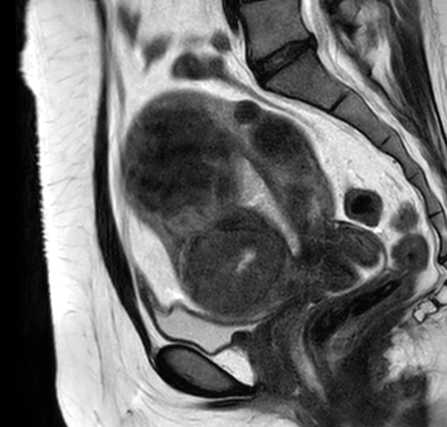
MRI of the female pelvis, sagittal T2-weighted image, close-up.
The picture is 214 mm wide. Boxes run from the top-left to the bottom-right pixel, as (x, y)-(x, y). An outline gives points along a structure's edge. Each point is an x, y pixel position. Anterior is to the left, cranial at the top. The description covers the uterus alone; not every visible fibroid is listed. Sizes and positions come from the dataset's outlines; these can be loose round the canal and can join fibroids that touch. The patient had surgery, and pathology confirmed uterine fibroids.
Findings: This image runs through the endometrial and endocervical canals. This slice shows at least four myomas. Myoma 1: 56 x 53 mm, transmural (submucosal/subserosal), in the fundus, T2 hypointense to the myometrium. Myoma 2: 53 x 46 mm, transmural (submucosal/subserosal), in the anterior uterine body. Myoma 3: 26 x 22 mm, intramural/subserosal, in the posterior fundus, T2 hypointense to the myometrium. Myoma 4: 13 x 12 mm, intramural/subserosal, in the posterior fundus, T2 hypointense to the myometrium. Myoma 1 takes up nearly the full thickness of the myometrium, from endometrium to serosa.
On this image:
- Uterus with any fibroids: box (123, 90)-(379, 316)
- Endometrium: outline (240, 155) (249, 162) (295, 235) (298, 253) (293, 258) (288, 245) (267, 217) (255, 208) (236, 203) (241, 185)
- Endocervical canal: outline (344, 256) (355, 264) (369, 268) (369, 270) (361, 278) (361, 275) (355, 268) (354, 265)
- Myoma 1: box (128, 108)-(233, 216)
- Myoma 2: box (179, 220)-(283, 315)
- Myoma 3: box (251, 113)-(303, 160)
- Myoma 4: box (233, 100)-(259, 123)
Impression: Multiple uterine myomas, the largest 56 x 53 mm in this plane.